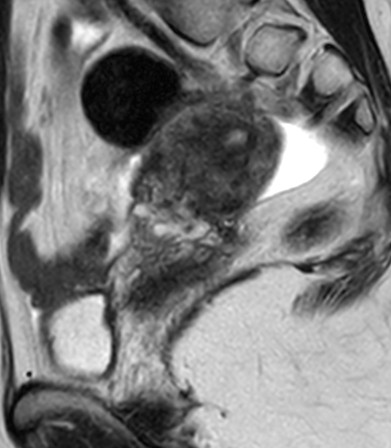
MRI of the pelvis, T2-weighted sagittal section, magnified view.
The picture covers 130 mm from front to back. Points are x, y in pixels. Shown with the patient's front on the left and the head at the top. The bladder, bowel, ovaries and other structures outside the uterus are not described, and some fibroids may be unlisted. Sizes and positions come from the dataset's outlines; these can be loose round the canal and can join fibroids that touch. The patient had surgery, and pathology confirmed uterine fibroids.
This image runs through the edge of the endometrial canal.
The myometrium lies at (190, 167).
The endometrial canal is seen at (239, 137).